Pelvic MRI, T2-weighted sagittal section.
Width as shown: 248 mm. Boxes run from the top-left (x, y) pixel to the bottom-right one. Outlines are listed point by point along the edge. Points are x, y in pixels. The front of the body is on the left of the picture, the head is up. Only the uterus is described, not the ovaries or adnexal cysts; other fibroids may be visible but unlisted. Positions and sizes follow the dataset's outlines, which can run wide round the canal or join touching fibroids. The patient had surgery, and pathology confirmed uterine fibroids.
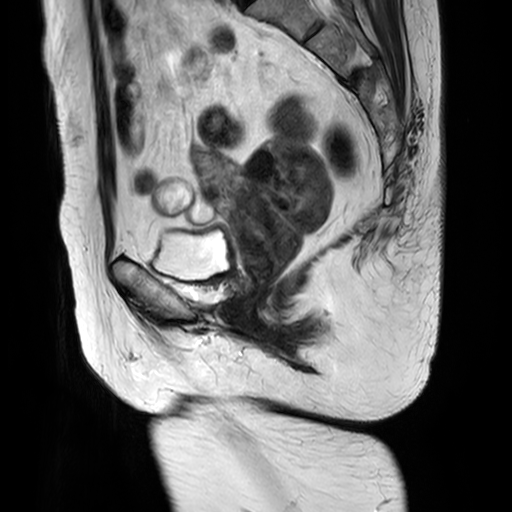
Level: through the cervix and its canal but beside the endometrium. Two leiomyomas are recorded on this image. Leiomyoma 1: 51 x 34 mm, heterogeneous T2 signal. Leiomyoma 2: 9 x 8 mm, intramural/subserosal.
The uterus with any fibroids lies at outline 276,136 317,152 331,182 332,197 320,226 302,233 286,259 260,278 242,259 228,223 203,196 190,148 196,142 243,165 255,147.
The endocervical canal occupies outline 249,216 264,227 269,235 275,258 279,263 281,262 274,271 274,263 269,256 269,252 265,249 264,241 255,239 248,235 247,219.
Leiomyoma 1 is seen at outline 276,136 314,149 328,174 332,185 330,207 326,219 313,232 300,233 288,222 274,208 257,178 244,167 255,147.
Leiomyoma 2: box (202, 185) to (218, 200).